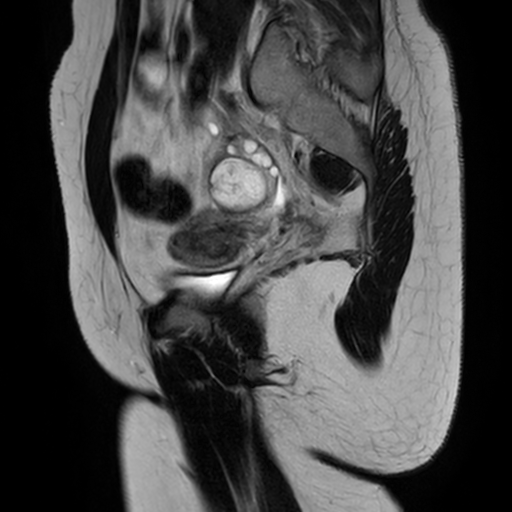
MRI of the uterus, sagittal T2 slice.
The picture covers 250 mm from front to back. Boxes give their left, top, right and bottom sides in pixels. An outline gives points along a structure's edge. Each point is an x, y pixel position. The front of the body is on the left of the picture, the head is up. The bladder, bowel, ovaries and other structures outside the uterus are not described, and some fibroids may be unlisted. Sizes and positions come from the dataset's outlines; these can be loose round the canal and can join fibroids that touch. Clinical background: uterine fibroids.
Level: through the lateral part of the uterus.
[{"name": "uterus", "at": "box left=167, top=206, right=270, bottom=267"}]